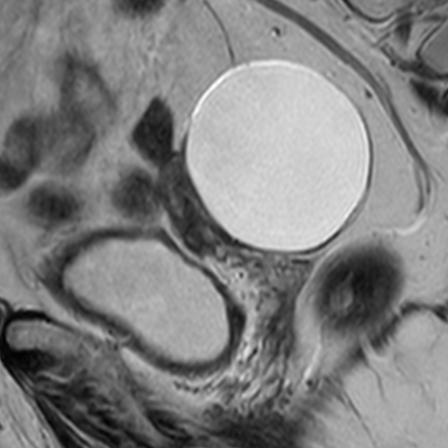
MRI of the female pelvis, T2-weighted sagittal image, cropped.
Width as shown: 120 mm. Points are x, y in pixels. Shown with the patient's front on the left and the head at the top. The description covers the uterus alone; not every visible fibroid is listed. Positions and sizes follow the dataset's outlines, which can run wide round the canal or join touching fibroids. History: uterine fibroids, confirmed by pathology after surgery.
Level: through the lateral part of the uterus.
The myometrium lies at (188, 217).